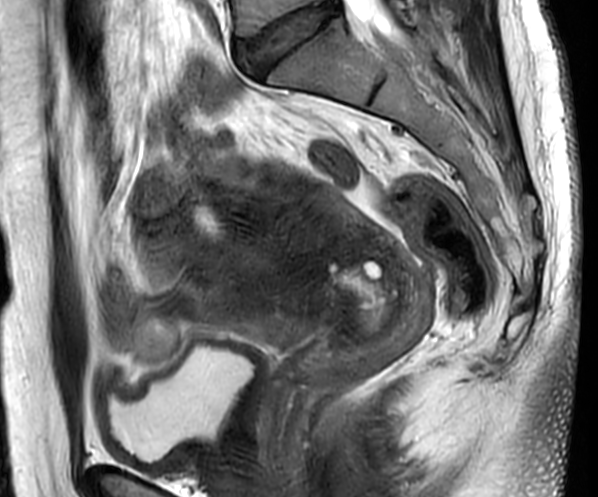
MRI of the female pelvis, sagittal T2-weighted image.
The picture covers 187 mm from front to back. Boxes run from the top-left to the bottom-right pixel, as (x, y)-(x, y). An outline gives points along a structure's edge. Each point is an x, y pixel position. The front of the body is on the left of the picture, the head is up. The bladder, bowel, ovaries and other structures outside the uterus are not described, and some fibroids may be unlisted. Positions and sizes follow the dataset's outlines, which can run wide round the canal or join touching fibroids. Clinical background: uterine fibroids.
This image runs along the endocervical canal and up the endometrial canal. The uterus lies anteverted. In this plane the uterus measures 9.9 x 5.9 cm, fibroids included. Two fibroids are recorded on this image. Fibroid 1 at (155, 190): 2.2 x 1.5 cm, intramural/subserosal, in the fundus. Fibroid 2 at (197, 270): 1.4 x 1.0 cm, intramural, in the anterior uterine body, T2 isointense to the myometrium. Fibroid 1 lies mostly within the myometrium and has a subserosal part. A 7 mm nabothian cyst is seen.